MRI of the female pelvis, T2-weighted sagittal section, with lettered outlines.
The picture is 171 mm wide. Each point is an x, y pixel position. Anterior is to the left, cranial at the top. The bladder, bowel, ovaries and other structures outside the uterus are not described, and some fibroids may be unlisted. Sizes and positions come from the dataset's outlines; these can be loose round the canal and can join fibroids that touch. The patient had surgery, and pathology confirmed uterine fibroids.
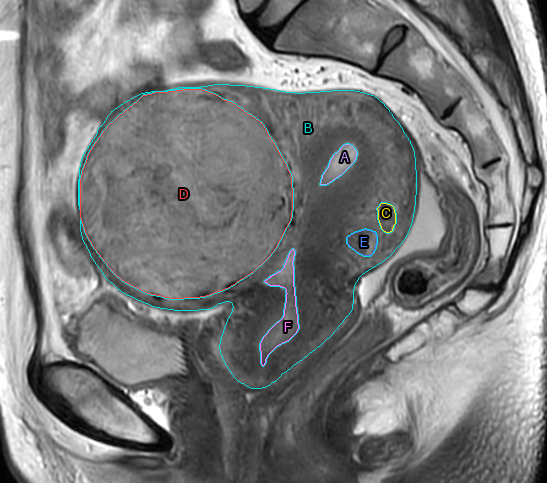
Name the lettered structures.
A: endometrial canal
B: myometrium and cervical stroma
C: fibroid 3
D: fibroid 1
E: fibroid 2
F: endometrial and endocervical canal
This image runs along the endocervical canal and up the endometrial canal. Three fibroids are recorded on this image. Fibroid 1 at (184, 194): 6.7 x 6.6 cm, intramural/subserosal, in the anterior uterine body, intermediate T2 signal. Fibroid 2 at (364, 242): 10 x 9 mm, intramural, in the posterior uterine body, T2 isointense to the myometrium. Fibroid 3 at (386, 213): 10 x 6 mm, intramural, in the posterior body. Fibroid 1 lies mostly within the myometrium and has a subserosal part.